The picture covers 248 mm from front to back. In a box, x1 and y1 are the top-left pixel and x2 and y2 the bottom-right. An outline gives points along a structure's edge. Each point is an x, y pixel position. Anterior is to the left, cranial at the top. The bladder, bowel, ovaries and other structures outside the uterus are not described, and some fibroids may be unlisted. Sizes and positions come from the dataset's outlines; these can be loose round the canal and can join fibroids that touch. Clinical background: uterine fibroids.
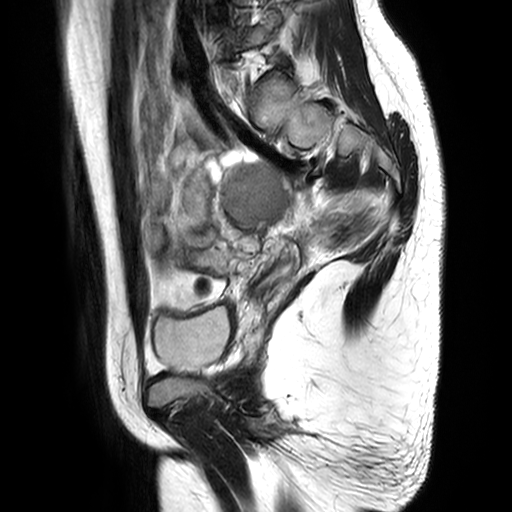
Pelvic MRI, T2-weighted sagittal image.
Level: through a fibroid, away from the endometrium. There is a 10 x 8 mm fibroid at (201, 287).